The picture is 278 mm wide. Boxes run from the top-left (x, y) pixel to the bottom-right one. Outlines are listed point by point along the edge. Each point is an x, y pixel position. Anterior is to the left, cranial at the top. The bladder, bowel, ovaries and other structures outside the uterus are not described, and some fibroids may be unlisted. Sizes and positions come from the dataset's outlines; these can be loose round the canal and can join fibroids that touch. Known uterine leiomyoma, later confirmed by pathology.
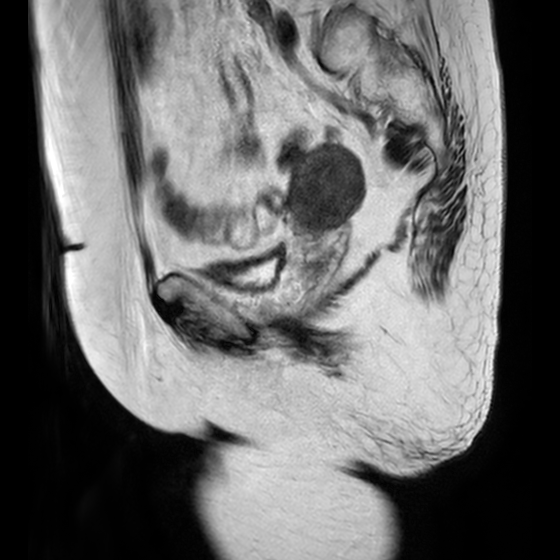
MRI of the pelvis, sagittal T2 slice, whole slice.
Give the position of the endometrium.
Outline 328,166 330,169 327,175 324,180 321,183 319,183 318,182 319,179 322,176 326,167.
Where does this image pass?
Level: through the myometrium, at the margin of the endometrial canal.